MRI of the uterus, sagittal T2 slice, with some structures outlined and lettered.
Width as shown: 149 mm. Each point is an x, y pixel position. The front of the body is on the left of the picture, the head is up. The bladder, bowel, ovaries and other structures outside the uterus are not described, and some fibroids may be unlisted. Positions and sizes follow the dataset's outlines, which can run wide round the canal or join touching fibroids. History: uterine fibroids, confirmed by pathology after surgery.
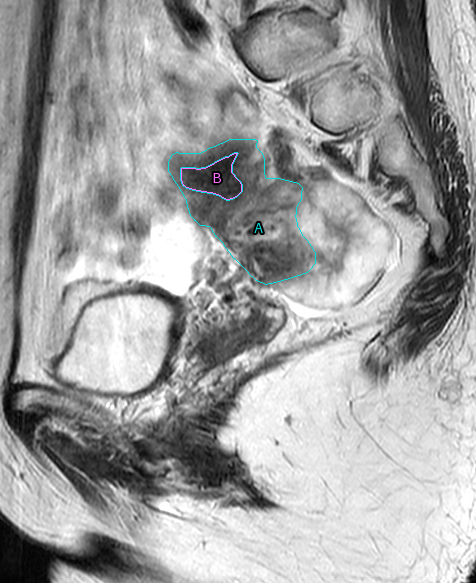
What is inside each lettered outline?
A: myometrium
B: leiomyoma
Level: through the lateral part of the uterus, away from the endometrium. A 20 x 16 mm leiomyoma is seen at (217, 178). It is larger on neighboring slices. It is hypointense to the myometrium on T2.